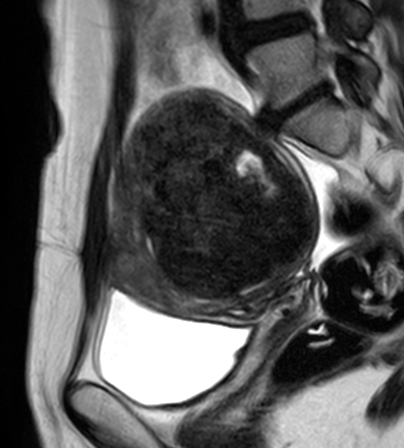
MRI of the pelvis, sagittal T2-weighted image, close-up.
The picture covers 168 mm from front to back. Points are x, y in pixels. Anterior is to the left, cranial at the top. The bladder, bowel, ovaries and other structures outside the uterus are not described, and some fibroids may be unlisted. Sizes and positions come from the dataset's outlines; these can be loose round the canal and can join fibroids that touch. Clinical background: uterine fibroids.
Level: through the lateral part of the uterus. An 84 x 71 mm intramural fibroid is seen. It reaches the serosa. It is T2 hypointense to the myometrium.